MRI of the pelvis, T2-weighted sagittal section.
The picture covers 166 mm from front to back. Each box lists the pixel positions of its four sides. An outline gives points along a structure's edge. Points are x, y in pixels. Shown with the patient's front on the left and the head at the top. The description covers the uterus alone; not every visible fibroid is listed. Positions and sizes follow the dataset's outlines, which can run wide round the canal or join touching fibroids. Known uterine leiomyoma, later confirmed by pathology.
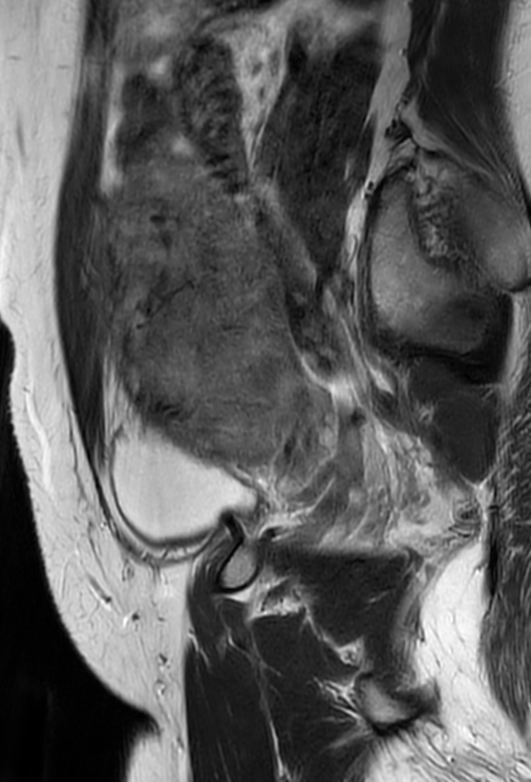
This image runs through the lateral part of the uterus, away from the endometrium.
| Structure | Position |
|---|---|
| uterus with any fibroids | outline (162, 157) (214, 173) (273, 242) (299, 358) (328, 393) (331, 410) (310, 446) (288, 462) (243, 466) (195, 453) (150, 418) (110, 348) (86, 270) (93, 213) (135, 164) |